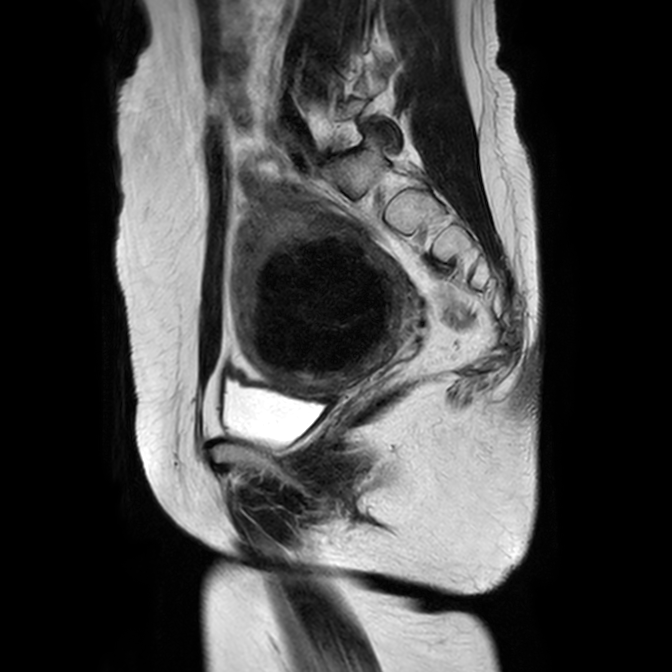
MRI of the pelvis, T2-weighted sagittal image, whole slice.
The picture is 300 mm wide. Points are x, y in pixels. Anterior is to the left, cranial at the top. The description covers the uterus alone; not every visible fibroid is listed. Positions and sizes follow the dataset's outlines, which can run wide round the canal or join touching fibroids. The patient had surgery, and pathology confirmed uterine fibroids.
Level: through the lateral part of the uterus. A fibroid measures 6.7 x 6.3 cm. On T2 it is hypointense relative to the myometrium.
Myometrium: (282, 216).
The fibroid lies at (319, 304).